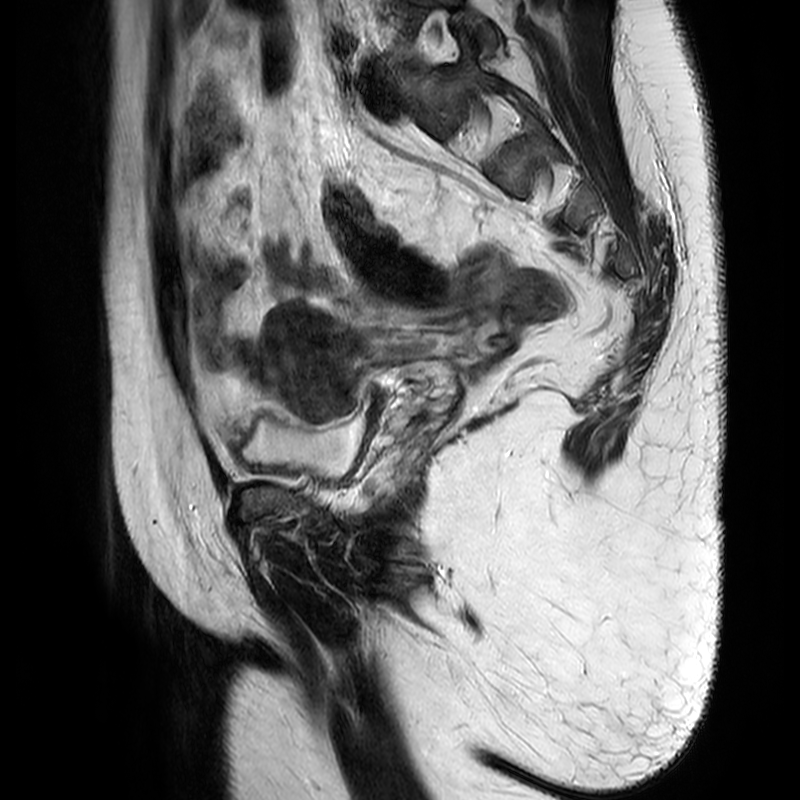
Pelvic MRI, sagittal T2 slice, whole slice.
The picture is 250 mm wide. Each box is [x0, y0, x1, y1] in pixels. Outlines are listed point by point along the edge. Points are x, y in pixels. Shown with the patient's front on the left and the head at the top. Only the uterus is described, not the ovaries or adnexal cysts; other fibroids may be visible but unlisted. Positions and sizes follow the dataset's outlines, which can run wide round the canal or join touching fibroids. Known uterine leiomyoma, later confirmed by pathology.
This image runs through a fibroid, away from the endometrium. A 4.2 x 3.7 cm fibroid is seen. This slice cuts it off-center.
Fibroid: box [246, 301, 373, 423].